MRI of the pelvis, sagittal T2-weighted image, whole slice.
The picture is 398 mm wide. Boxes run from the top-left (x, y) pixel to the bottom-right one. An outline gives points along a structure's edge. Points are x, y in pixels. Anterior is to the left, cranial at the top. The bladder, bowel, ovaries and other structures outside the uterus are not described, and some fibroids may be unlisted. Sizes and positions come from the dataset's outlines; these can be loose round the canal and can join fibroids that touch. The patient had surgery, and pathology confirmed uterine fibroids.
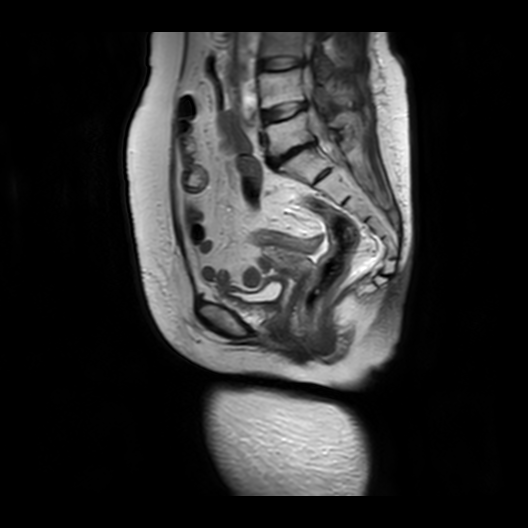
Findings: The plane lies through the lateral part of the uterus. An 8 x 5 mm myoma is seen. This slice cuts it off-center.
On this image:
- Uterus: outline 265,246 277,247 307,256 310,260 308,274 296,280 278,272 262,254 262,249
- Myoma: box (280, 269) to (289, 273)
Impression: Uterine myoma, 8 x 5 mm in this plane.